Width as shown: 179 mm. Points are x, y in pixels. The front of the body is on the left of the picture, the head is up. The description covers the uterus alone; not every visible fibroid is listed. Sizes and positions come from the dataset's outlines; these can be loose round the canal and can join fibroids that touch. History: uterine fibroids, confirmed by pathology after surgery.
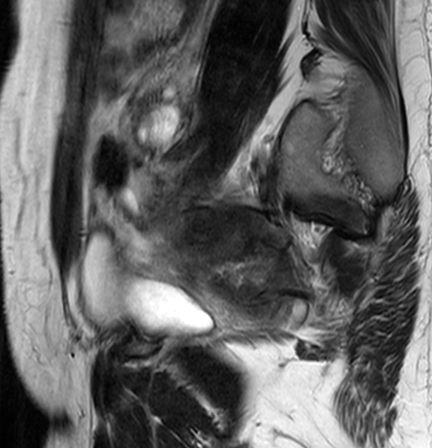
MRI of the female pelvis, T2-weighted sagittal section, magnified view.
Findings: The plane lies through fibroid tissue at the edge of the uterus. A 52 x 37 mm leiomyoma is seen. This slice cuts it off-center.
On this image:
- Leiomyoma: (238, 257)
Impression: Uterine leiomyoma, 52 x 37 mm in this plane.